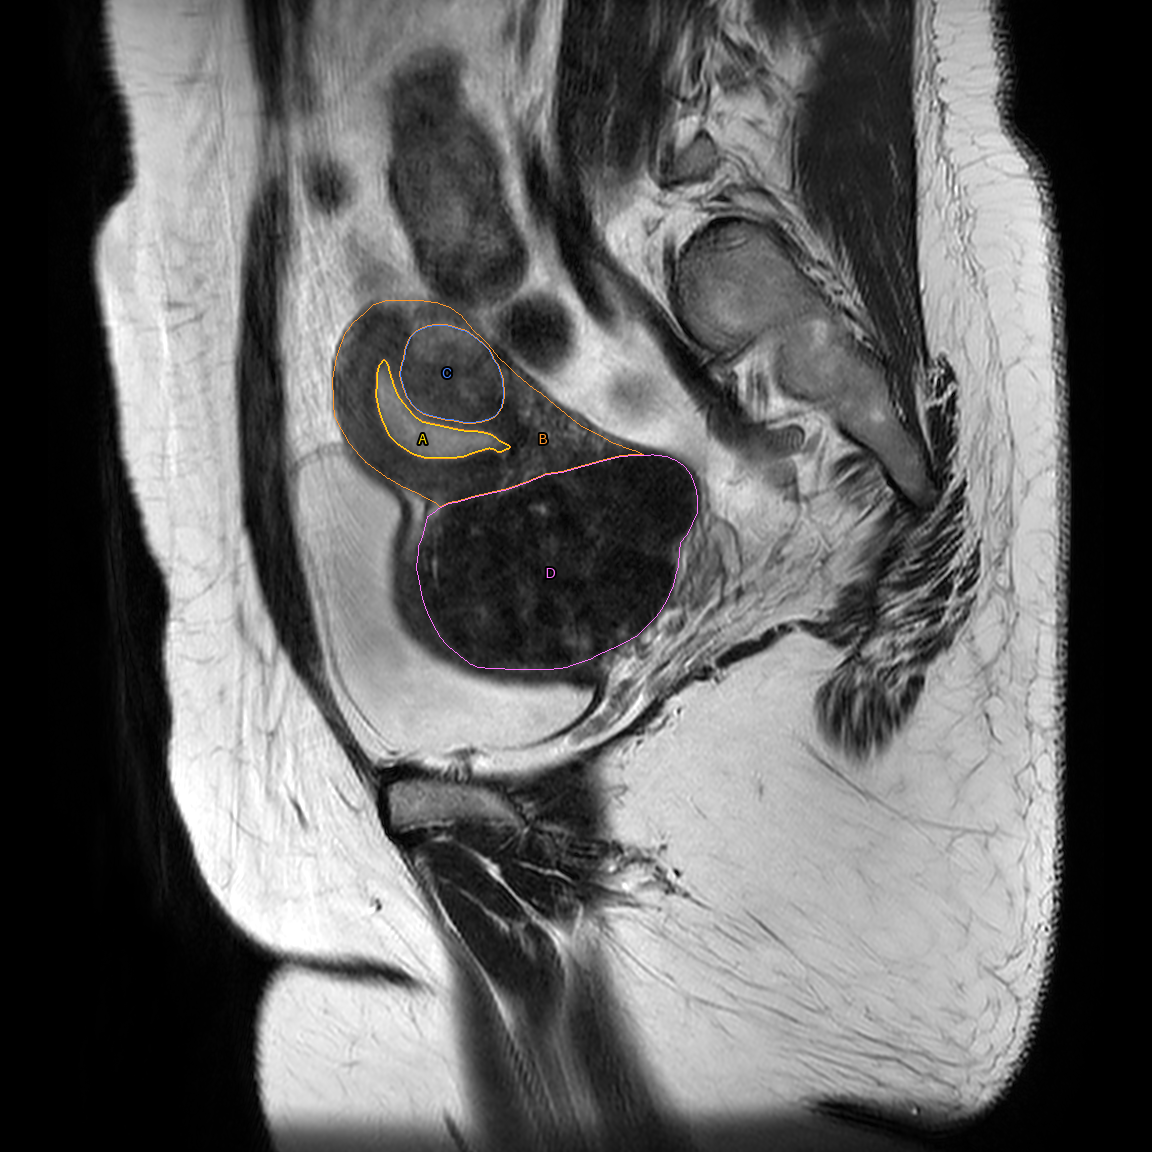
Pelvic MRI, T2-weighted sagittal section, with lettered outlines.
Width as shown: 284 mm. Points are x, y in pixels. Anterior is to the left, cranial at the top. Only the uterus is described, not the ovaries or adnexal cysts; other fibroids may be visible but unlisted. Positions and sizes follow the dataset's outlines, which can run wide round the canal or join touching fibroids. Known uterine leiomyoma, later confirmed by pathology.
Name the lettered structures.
A: endometrium
B: myometrium
C: leiomyoma 2
D: leiomyoma 1
The slice passes through the endometrial canal. This slice shows at least two leiomyomas. Leiomyoma 1 at (551, 573): 7.4 x 5.3 cm, in the anterior body and isthmus, T2 hypointense to the myometrium. Leiomyoma 2 at (447, 373): 2.9 x 2.3 cm, in the posterior body just below the fundus, T2 isointense to the myometrium.